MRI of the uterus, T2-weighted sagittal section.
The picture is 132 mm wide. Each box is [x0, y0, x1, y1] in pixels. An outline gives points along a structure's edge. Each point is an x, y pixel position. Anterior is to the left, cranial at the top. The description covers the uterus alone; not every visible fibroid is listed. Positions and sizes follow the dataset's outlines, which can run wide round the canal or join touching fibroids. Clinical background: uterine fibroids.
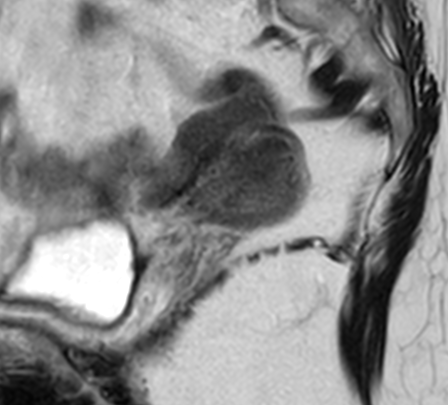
The slice passes through the lateral part of the uterus, away from the endometrium.
Structures:
- Uterus with any fibroids: outline 250,123 284,126 302,141 312,182 299,210 252,230 178,215 228,136